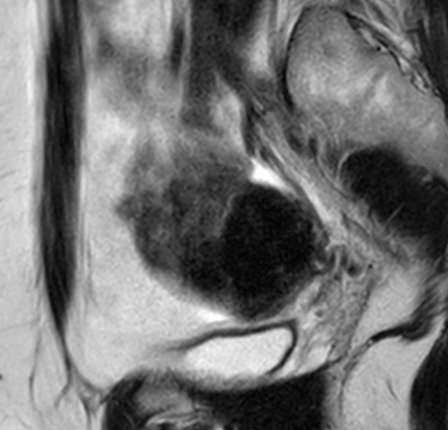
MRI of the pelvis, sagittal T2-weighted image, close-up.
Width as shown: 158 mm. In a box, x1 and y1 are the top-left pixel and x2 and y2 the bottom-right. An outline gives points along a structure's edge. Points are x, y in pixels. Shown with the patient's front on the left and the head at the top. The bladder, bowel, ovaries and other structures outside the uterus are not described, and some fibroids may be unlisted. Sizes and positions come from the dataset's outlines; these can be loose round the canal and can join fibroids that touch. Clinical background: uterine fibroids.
Level: through the lateral part of the uterus. A 49 x 41 mm intramural/subserosal fibroid is seen. On T2 it is hypointense relative to the myometrium.
Whole uterus: box x1=133 y1=159 x2=323 y2=322.
Fibroid: box x1=191 y1=187 x2=316 y2=321.